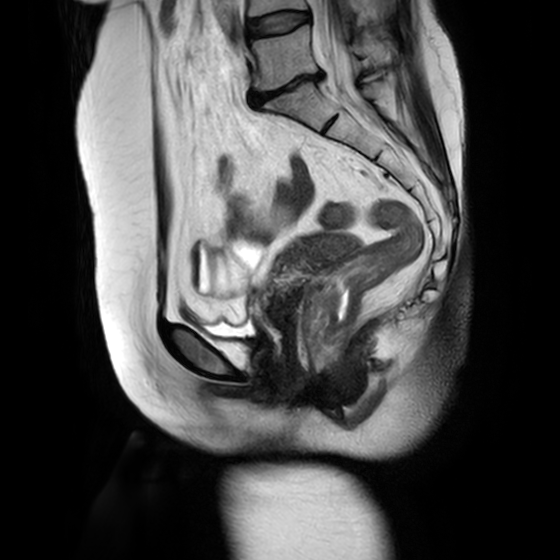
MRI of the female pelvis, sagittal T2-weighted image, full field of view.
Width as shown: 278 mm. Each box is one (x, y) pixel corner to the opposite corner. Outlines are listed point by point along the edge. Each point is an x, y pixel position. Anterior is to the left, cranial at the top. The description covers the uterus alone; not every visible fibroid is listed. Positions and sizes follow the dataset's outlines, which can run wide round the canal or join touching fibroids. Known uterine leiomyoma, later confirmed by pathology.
Level: through the lateral part of the uterus, away from the endometrium.
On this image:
- Whole uterus: outline 312,234 352,236 361,246 353,258 309,278 301,291 297,310 283,330 273,325 256,302 257,297 276,256 296,238